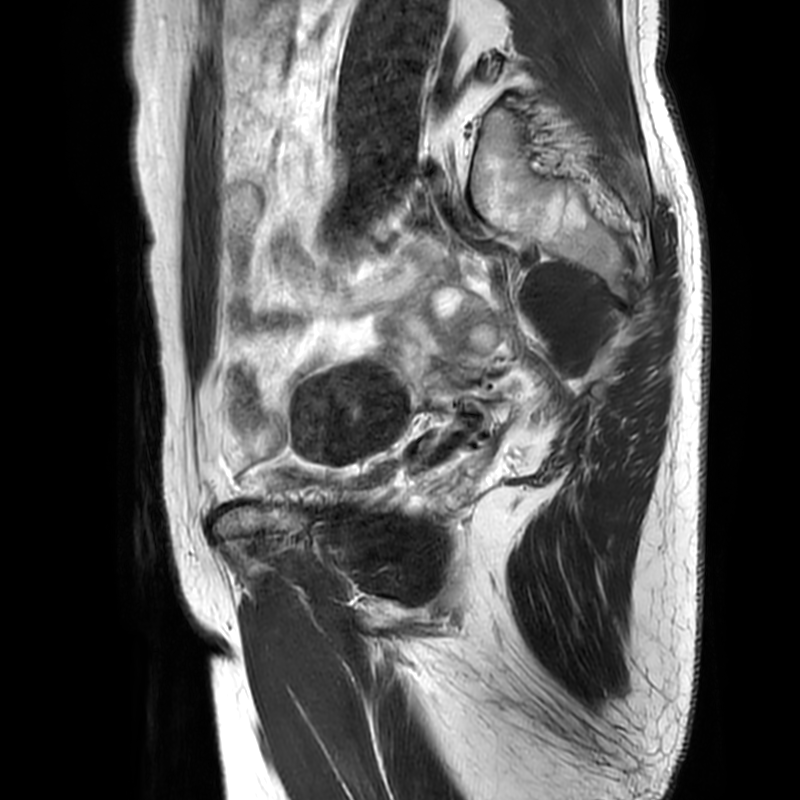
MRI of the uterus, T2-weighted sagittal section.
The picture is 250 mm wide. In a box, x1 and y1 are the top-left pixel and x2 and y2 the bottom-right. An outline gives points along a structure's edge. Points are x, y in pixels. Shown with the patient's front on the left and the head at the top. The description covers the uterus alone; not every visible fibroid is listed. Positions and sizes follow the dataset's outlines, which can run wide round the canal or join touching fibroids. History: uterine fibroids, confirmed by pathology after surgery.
The slice passes through a fibroid, away from the endometrium. A myoma measures 41 x 32 mm. It is T2 hypointense to the myometrium.
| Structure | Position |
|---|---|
| myoma | outline 367,359 390,367 405,389 410,412 402,433 382,450 342,466 295,454 290,445 291,407 301,384 337,364 |